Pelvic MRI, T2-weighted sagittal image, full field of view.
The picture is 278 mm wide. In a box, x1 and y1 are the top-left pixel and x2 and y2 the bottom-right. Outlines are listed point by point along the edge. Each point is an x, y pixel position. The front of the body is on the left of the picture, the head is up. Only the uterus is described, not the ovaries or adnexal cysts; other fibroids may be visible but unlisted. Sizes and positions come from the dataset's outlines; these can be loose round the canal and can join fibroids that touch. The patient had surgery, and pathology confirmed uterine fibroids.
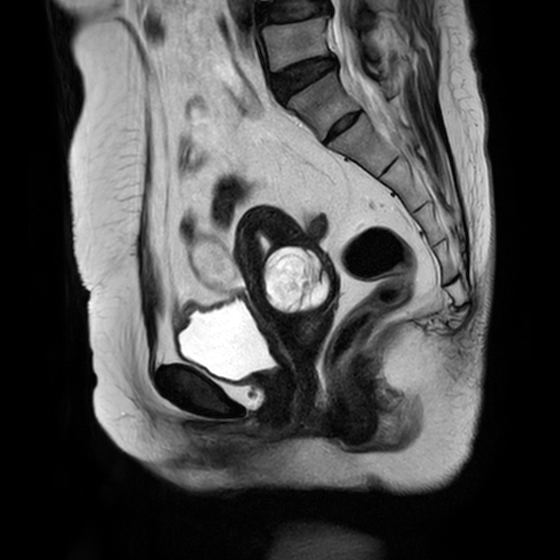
This image runs through the endometrial canal. A fibroid measures 36 x 34 mm.
[{"name": "uterus", "at": "outline 261,204 290,215 328,255 338,276 331,325 306,360 291,358 275,325 264,319 251,300 234,258 239,219"}, {"name": "endometrial canal", "at": "box x1=255 y1=230 x2=272 y2=259"}, {"name": "fibroid", "at": "outline 285,245 305,246 313,251 329,275 326,298 310,311 280,311 265,297 262,285 264,263 273,251"}]